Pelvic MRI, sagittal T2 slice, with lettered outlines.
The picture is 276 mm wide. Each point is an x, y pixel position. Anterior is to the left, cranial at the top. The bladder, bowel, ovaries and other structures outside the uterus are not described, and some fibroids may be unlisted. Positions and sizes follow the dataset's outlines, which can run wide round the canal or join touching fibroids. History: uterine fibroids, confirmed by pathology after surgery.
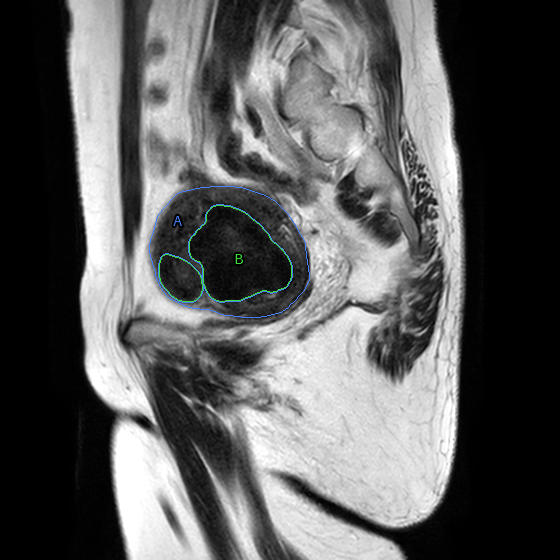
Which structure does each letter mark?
A: myometrium
B: leiomyoma
This image runs through the lateral part of the uterus. A leiomyoma measures 66 x 50 mm. It is hypointense to the myometrium on T2.